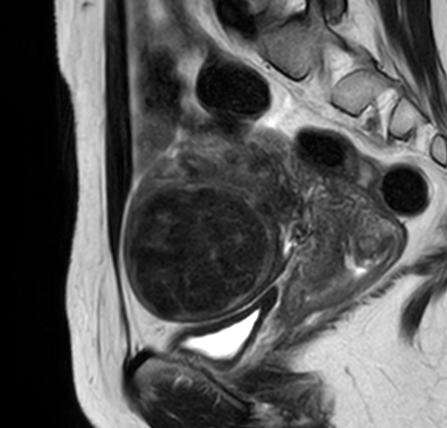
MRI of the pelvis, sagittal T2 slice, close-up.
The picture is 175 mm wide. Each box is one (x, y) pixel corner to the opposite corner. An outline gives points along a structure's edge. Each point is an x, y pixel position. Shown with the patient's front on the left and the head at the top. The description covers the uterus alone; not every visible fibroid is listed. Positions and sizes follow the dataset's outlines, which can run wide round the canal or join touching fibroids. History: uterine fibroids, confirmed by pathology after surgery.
Level: through the endocervical canal and the edge of the endometrial canal. This slice shows at least two fibroids. Fibroid 1 at (189, 254): 59 x 54 mm, intramural/subserosal, in the anterior body, T2 hypointense to the myometrium. Fibroid 2 at (254, 161): 19 x 10 mm, intramural. Fibroid 1 lies mostly within the myometrium and has a subserosal part.